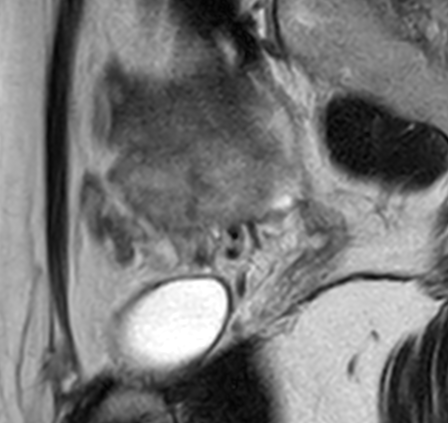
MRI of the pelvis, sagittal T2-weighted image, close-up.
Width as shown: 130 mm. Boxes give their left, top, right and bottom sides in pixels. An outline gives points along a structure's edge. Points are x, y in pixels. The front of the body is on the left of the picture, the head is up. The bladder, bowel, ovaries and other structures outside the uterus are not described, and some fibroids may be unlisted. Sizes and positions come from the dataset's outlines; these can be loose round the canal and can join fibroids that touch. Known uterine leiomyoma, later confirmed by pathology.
The slice passes through the lateral part of the uterus, away from the endometrium.
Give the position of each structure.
The whole uterus lies at box left=106, top=103, right=277, bottom=224.